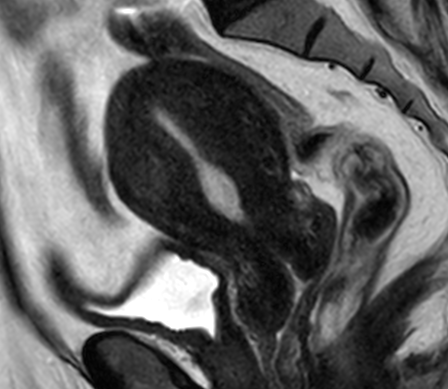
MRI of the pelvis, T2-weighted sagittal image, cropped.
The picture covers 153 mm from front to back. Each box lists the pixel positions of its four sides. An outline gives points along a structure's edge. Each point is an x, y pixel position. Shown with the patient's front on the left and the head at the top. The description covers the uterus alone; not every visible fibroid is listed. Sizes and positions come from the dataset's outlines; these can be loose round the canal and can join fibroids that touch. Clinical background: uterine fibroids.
The slice passes through the endometrial and endocervical canals. The uterus lies anteverted. In this plane the uterus measures 102 x 60 mm, leiomyomas included. An intramural leiomyoma in the anterior body at (151, 173) measures 20 x 18 mm. It has intermediate T2 signal. Endometrial thickness is about 10 mm here.